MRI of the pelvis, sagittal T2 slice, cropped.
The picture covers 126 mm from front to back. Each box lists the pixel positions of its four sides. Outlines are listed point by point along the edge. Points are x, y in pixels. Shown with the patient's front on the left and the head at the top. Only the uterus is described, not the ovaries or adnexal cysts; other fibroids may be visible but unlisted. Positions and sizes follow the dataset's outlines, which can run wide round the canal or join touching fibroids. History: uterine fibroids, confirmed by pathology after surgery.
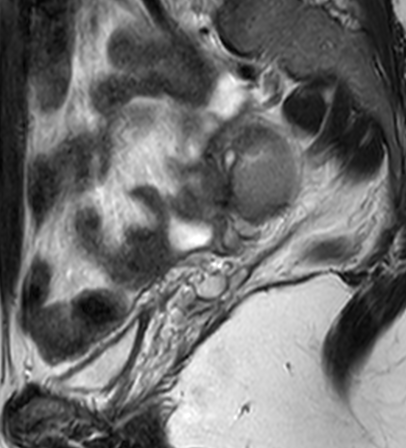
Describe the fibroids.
There is a 31 x 22 mm fibroid. This slice cuts it off-center.
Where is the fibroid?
Box left=227, top=126, right=293, bottom=225.
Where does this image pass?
The plane lies through fibroid tissue at the edge of the uterus.